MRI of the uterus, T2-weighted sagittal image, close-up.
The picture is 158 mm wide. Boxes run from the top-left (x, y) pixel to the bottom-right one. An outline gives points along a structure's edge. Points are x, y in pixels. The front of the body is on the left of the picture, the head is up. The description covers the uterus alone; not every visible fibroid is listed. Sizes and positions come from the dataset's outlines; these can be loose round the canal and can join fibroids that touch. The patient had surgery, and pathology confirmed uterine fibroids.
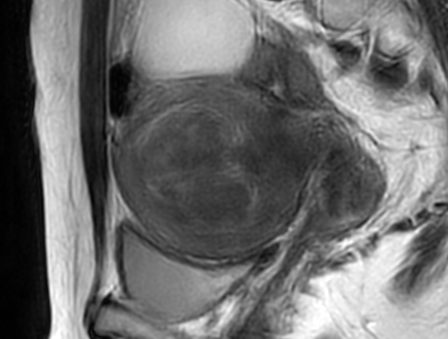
The plane lies through the lateral part of the uterus. A fibroid measures 4.9 x 4.0 cm. It is T2 isointense to the myometrium.